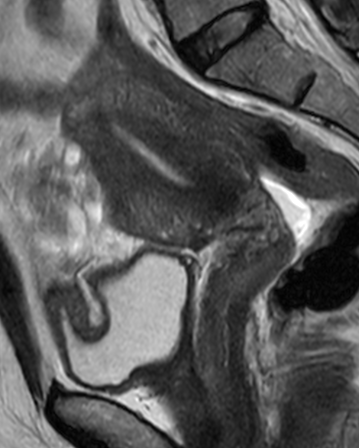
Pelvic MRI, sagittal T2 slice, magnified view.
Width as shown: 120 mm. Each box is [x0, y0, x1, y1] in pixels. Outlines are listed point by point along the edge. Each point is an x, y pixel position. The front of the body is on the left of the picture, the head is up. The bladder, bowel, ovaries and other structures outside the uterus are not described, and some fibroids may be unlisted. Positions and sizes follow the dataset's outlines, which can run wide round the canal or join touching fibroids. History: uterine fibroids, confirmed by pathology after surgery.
The plane lies through the endometrial canal. Endometrial thickness is about 3 mm here.
[{"name": "uterus", "at": "box [61, 77, 287, 260]"}, {"name": "endometrium", "at": "outline 113,125 135,136 180,178 193,184 190,186 175,183 158,173 145,158 116,133"}]